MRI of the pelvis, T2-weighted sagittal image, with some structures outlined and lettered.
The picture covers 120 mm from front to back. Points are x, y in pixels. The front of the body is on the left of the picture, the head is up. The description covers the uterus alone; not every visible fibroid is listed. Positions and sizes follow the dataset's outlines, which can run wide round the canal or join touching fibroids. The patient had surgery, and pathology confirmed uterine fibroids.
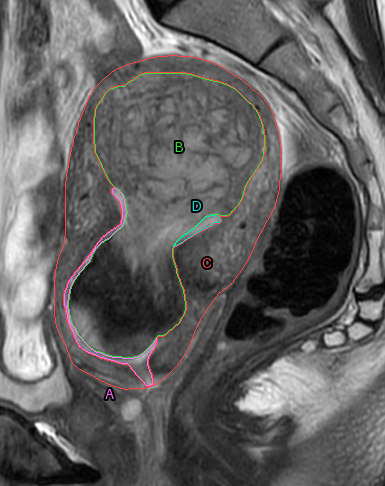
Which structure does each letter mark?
A: endometrial and endocervical canal
B: fibroid
C: myometrium and cervical stroma
D: endometrium
The slice passes through the endometrial and endocervical canals. The uterus is 106 x 67 mm on this image, fibroids included. A fibroid measures 93 x 54 mm. It is heterogeneous on T2, with areas of lower and higher signal.